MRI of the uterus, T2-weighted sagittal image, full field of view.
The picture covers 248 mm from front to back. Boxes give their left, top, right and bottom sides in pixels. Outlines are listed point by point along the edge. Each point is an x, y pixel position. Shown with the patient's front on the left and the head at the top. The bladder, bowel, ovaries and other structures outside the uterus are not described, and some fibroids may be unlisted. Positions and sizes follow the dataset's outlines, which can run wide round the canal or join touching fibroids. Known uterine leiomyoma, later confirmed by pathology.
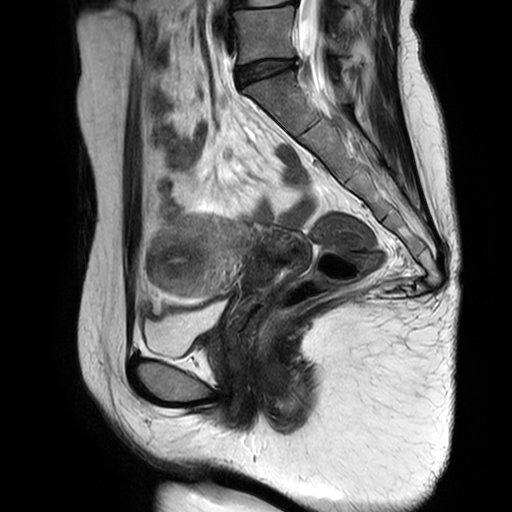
This image runs through the edge of the endometrial canal.
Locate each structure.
The whole uterus lies at box left=145, top=214, right=306, bottom=296.
The endometrium occupies box left=167, top=259, right=185, bottom=262.